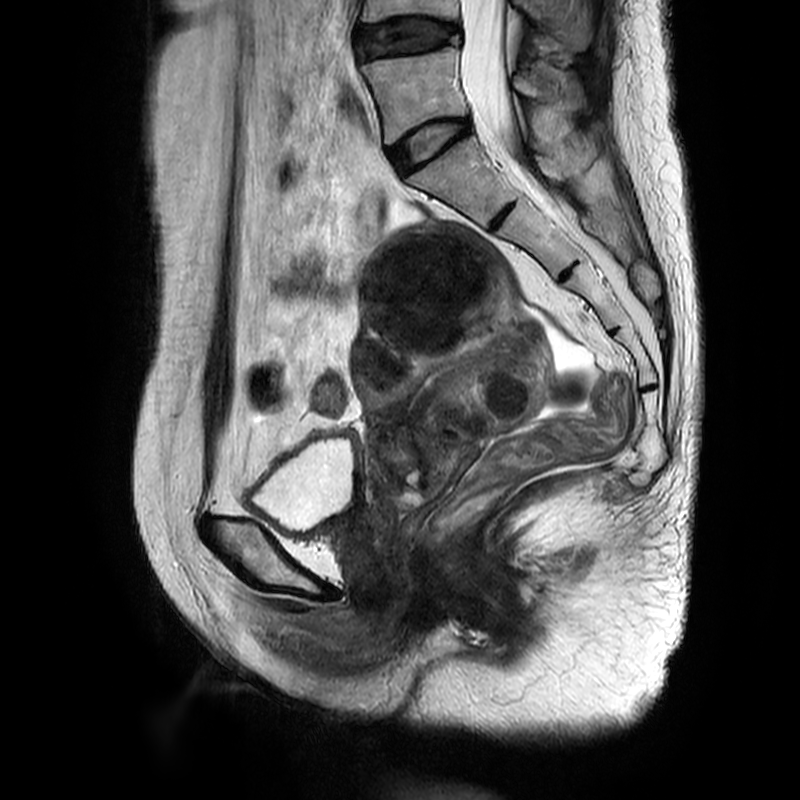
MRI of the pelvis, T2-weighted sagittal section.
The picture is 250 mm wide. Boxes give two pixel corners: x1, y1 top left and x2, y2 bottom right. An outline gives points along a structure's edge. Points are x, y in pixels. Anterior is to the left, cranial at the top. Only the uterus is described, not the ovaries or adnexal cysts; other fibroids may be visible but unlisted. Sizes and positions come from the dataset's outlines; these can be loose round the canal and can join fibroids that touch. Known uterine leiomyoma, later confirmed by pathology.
The slice passes through the endometrial and endocervical canals. Retroverted uterus. This slice shows at least four myomas. Myoma 1 at (416, 291): 4.2 x 4.0 cm, intramural, in the anterior body, reaching the serosa, T2 hypointense to the myometrium. Myoma 2 at (381, 371): 2.0 x 1.4 cm, intramural/subserosal, at the anterior isthmus, T2 hypointense to the myometrium. Myoma 3 at (506, 398): 1.7 x 1.3 cm, in the posterior uterine body, T2 hypointense to the myometrium. Myoma 4 at (531, 329): 8 x 7 mm, intramural/subserosal, at the fundus. There is a nabothian cyst of 5 mm.